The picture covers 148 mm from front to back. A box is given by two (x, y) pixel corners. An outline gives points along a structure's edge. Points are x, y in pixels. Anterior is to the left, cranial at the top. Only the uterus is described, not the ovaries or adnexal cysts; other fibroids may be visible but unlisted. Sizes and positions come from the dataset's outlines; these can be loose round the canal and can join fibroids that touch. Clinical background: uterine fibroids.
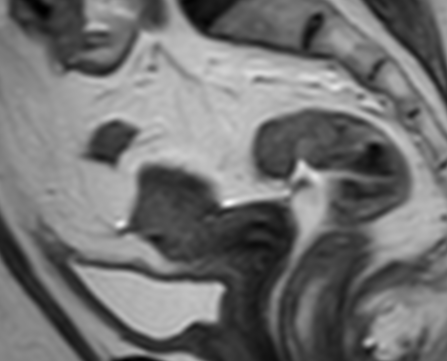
Pelvic MRI, T2-weighted sagittal image, cropped.
This image runs through the endocervical canal, with the endometrium out of plane. A 12 x 11 mm intramural leiomyoma is seen.
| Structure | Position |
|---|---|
| uterus | box (129, 168)-(285, 272) |
| endocervical canal | outline (253, 232) (264, 232) (273, 239) (278, 239) (280, 246) (266, 239) (253, 239) (246, 237) |
| leiomyoma | box (139, 195)-(169, 231) |